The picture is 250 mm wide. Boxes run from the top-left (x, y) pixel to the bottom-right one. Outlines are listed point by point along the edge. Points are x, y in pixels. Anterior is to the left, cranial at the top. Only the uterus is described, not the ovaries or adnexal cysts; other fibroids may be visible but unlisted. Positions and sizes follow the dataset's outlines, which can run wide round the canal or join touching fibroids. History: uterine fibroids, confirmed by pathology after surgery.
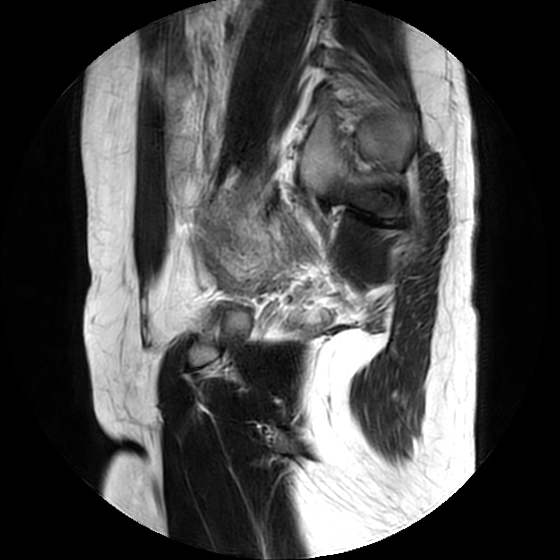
Pelvic MRI, T2-weighted sagittal section, full field of view.
This image runs through the lateral part of the uterus.
The whole uterus occupies outline 239,180 272,185 308,224 316,240 316,252 308,266 291,279 256,292 239,292 214,285 201,259 193,231 193,221 200,207 218,190.